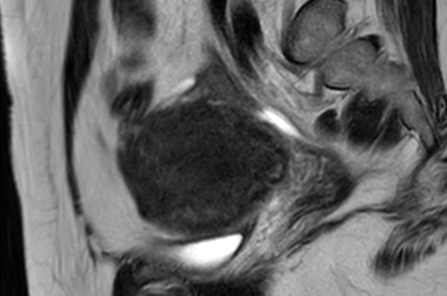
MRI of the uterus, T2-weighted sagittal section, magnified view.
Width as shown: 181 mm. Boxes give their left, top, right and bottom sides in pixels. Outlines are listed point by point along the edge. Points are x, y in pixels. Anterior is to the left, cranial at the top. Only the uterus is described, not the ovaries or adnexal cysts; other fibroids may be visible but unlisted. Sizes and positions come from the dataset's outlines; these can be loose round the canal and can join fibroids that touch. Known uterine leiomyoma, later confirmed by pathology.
The plane lies through the lateral part of the uterus.
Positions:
- Uterus with any fibroids: outline (189, 102) (236, 106) (272, 124) (283, 137) (288, 167) (255, 214) (212, 231) (168, 232) (139, 215) (139, 204) (118, 171) (115, 146) (122, 131) (145, 113)